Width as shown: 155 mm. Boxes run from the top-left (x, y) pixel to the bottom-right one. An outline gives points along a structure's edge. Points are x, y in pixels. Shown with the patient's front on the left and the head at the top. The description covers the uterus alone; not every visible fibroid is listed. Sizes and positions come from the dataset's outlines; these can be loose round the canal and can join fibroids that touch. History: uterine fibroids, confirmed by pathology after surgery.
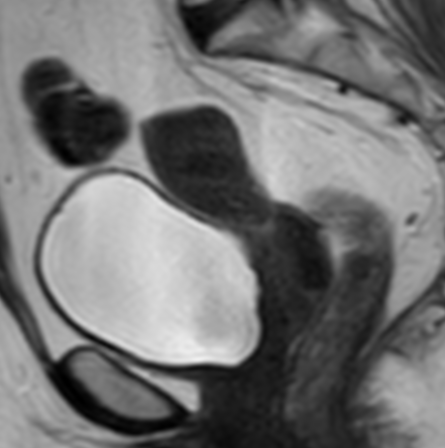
MRI of the pelvis, T2-weighted sagittal image.
The plane lies through the myometrium, with the endometrium out of plane. At least two fibroids are seen. Fibroid 1: 15 x 11 mm, intramural, T2 isointense to the myometrium. Fibroid 2: 16 x 10 mm, intramural, T2 hypointense to the myometrium.
The uterus with any fibroids lies at outline 200,107 219,109 232,120 267,195 301,212 323,236 325,288 290,331 271,303 249,230 171,193 148,163 143,120.
Fibroid 1 lies at outline 202,115 215,115 228,124 230,139 221,143 210,143 200,139 193,132 193,122.
Fibroid 2 is seen at outline 195,152 215,152 223,156 228,165 223,176 208,176 189,169 187,156.